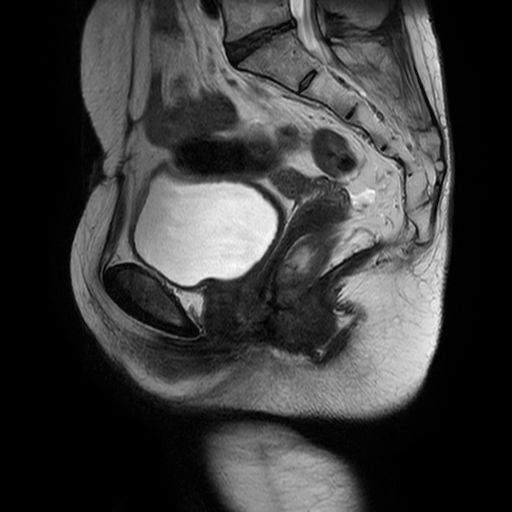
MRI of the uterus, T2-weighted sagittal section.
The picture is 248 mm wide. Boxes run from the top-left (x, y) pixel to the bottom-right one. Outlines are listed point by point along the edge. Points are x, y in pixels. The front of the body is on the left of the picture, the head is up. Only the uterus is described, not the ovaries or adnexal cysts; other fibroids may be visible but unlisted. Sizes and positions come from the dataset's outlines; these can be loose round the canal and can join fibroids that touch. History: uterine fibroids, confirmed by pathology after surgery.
The slice passes through the lateral part of the uterus.
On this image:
- Whole uterus: box (268, 166) to (314, 198)